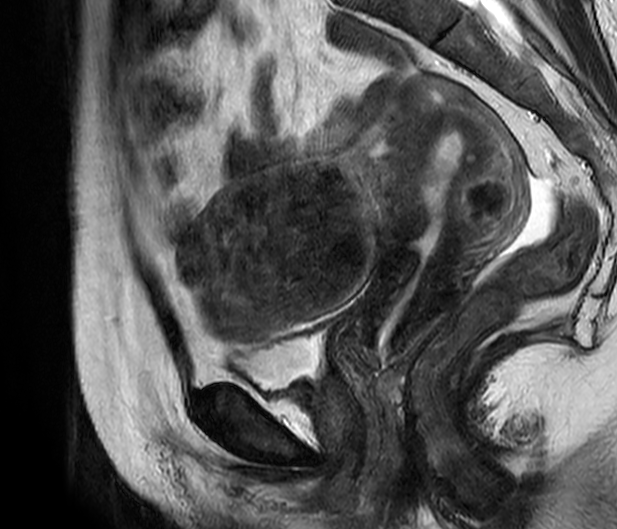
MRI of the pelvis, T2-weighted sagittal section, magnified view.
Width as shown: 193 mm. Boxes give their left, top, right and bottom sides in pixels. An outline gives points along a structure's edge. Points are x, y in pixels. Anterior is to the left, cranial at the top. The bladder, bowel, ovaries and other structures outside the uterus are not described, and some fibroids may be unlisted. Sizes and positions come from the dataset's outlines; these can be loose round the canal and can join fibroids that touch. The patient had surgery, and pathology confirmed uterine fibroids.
Findings: This image runs along the endocervical canal and up the endometrial canal. This slice shows at least six fibroids. Fibroid 1: 70 x 54 mm, subserosal. Fibroid 2: 24 x 17 mm, submucosal. Fibroid 3: 15 x 12 mm, intramural, in the posterior uterine body, T2 hypointense to the myometrium. Fibroid 4: 12 x 12 mm, intramural/subserosal, in the anterior fundus, T2 isointense to the myometrium. Fibroid 5: 12 x 10 mm, submucosal, T2 hypointense to the myometrium. Fibroid 6: 13 x 8 mm, T2 hypointense to the myometrium.
Positions:
- Uterus: box left=176, top=71, right=530, bottom=369
- Endometrial and endocervical canal: outline (454, 132) (458, 137) (457, 157) (450, 187) (443, 195) (438, 238) (422, 263) (412, 295) (388, 332) (381, 366) (378, 350) (381, 324) (393, 300) (408, 290) (416, 272) (416, 257) (410, 243) (424, 235) (431, 221) (420, 178)
- Fibroid 1: box left=176, top=156, right=379, bottom=344
- Fibroid 2: box left=384, top=112, right=441, bottom=175
- Fibroid 3: box left=464, top=181, right=507, bottom=215
- Fibroid 4: box left=400, top=77, right=434, bottom=113
- Fibroid 5: box left=399, top=207, right=430, bottom=236
- Fibroid 6: box left=383, top=252, right=415, bottom=282
Impression: Multiple uterine fibroids, the largest 70 x 54 mm in this plane.